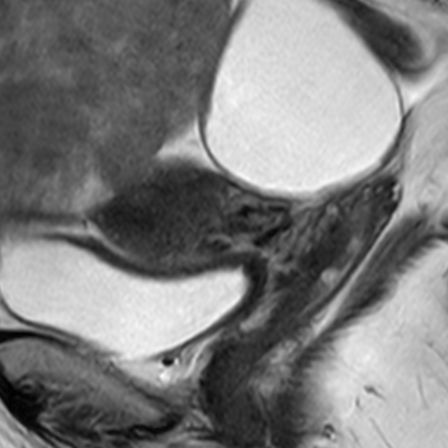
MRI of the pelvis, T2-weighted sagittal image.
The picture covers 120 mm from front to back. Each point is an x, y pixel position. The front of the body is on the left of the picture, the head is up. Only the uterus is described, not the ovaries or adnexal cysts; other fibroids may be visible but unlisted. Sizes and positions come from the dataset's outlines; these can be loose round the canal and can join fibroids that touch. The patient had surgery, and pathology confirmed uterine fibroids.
This image runs through the lateral part of the uterus, away from the endometrium.
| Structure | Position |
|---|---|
| myometrium | (177, 215) |